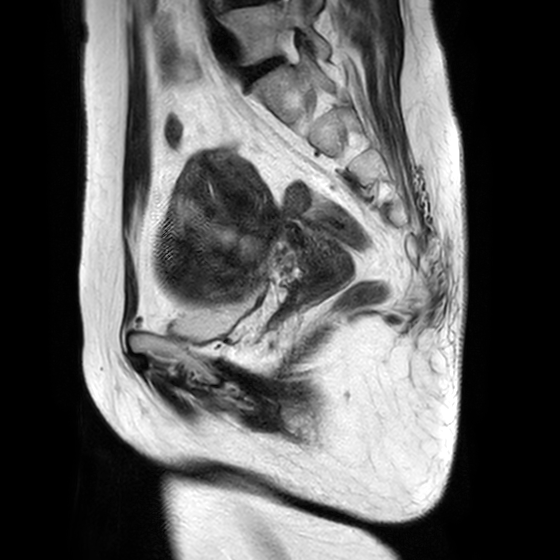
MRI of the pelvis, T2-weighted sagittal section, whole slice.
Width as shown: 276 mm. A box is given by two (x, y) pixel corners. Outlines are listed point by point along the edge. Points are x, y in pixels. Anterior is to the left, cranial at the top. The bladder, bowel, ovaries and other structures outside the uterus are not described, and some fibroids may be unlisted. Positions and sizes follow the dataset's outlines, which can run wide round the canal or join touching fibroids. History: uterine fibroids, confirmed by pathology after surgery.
The slice passes through the edge of the endometrial canal. This slice shows at least three fibroids. Fibroid 1 at (196, 265): 48 x 32 mm, T2 hypointense to the myometrium. Fibroid 2 at (243, 200): 14 x 12 mm, intramural, T2 hypointense to the myometrium. Fibroid 3 at (209, 211): 7 x 6 mm, intramural. This slice cuts fibroid 1 off-center.